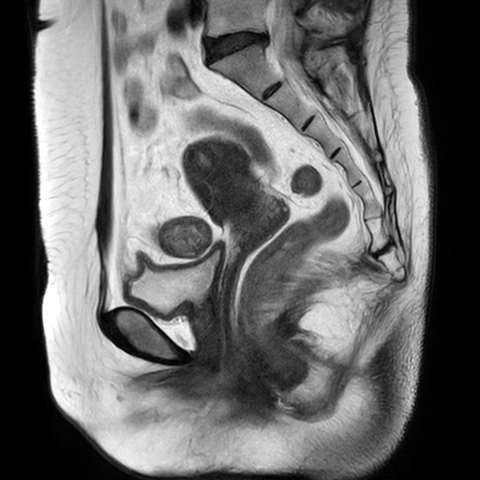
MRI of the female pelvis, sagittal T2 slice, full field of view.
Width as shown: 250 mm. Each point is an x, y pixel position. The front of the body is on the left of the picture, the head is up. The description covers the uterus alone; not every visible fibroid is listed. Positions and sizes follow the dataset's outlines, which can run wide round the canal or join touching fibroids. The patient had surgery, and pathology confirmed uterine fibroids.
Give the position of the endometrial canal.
(203, 159).
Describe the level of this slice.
The slice passes through the edge of the endometrial canal.